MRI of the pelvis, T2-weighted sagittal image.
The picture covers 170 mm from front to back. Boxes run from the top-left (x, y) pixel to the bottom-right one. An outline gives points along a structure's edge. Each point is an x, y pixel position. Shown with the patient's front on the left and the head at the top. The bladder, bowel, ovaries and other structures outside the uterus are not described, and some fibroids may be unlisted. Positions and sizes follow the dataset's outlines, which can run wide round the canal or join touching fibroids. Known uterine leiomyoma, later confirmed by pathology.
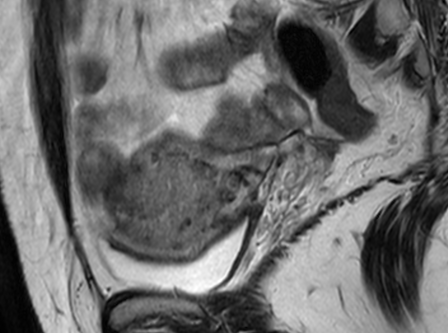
This image runs through the lateral part of the uterus.
Uterus with any fibroids: box (104, 132) to (257, 248).